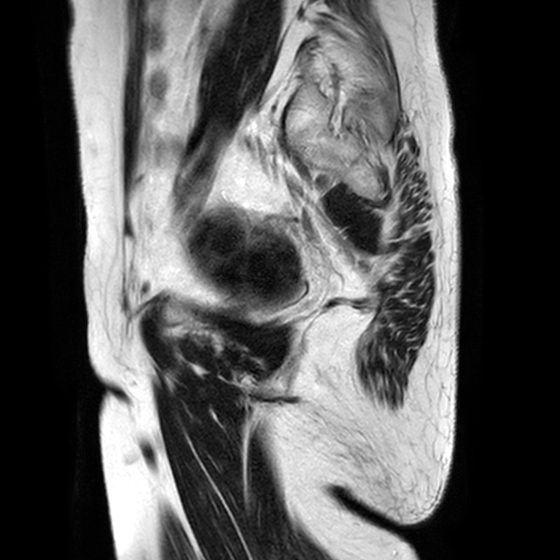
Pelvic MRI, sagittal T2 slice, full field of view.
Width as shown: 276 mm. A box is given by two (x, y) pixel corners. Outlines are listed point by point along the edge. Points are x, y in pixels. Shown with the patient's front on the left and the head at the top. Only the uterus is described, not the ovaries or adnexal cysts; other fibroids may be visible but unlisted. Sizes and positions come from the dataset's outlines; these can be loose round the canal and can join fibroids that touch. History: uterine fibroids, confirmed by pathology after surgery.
The plane lies through the lateral part of the uterus, away from the endometrium. At least three leiomyomas are seen. Leiomyoma 1 at (262, 271): 23 x 16 mm, intramural. Leiomyoma 2 at (226, 240): 17 x 14 mm. Leiomyoma 3 at (226, 276): 15 x 14 mm, intramural. All are hypointense to the myometrium on T2.